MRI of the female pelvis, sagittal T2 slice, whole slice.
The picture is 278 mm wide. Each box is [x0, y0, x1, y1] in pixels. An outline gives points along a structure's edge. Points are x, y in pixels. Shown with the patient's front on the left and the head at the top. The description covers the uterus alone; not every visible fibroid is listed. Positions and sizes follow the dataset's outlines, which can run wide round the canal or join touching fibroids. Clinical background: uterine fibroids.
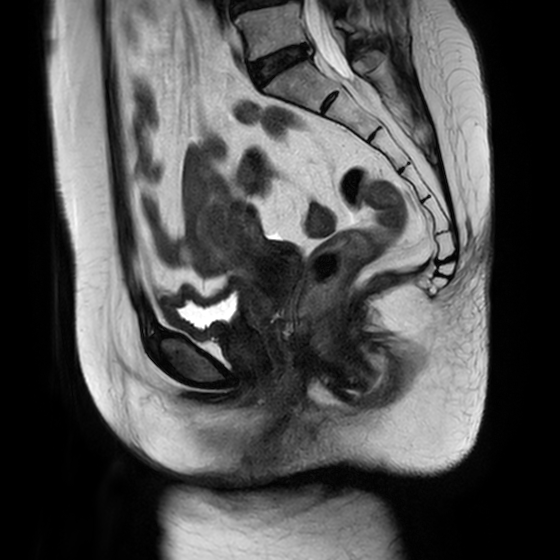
Findings: This image runs through the myometrium beside the endometrial canal. Two leiomyomas are recorded on this image. Leiomyoma 1: 8 x 7 mm, intramural/subserosal. Leiomyoma 2: 7 x 5 mm, intramural/subserosal.
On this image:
- Uterus: box [196, 197, 302, 308]
- Leiomyoma 1: box [231, 201, 243, 214]
- Leiomyoma 2: box [246, 204, 256, 216]
Impression: Uterine leiomyomas; the largest on this image measures 8 x 7 mm.